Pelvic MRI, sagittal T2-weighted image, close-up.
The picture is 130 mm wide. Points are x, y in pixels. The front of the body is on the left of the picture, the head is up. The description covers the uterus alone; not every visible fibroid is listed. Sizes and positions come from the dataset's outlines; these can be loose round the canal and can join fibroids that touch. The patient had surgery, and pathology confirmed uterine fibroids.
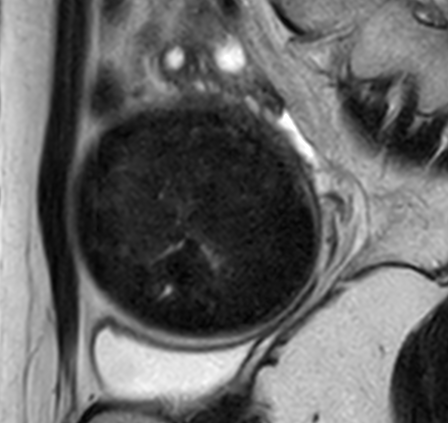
The slice passes through the lateral part of the uterus, away from the endometrium. A 73 x 63 mm intramural/subserosal leiomyoma is seen. It bulges the serosal contour. On T2 it is hypointense relative to the myometrium.
[{"name": "myometrium", "at": "(253, 127)"}, {"name": "leiomyoma", "at": "(185, 222)"}]